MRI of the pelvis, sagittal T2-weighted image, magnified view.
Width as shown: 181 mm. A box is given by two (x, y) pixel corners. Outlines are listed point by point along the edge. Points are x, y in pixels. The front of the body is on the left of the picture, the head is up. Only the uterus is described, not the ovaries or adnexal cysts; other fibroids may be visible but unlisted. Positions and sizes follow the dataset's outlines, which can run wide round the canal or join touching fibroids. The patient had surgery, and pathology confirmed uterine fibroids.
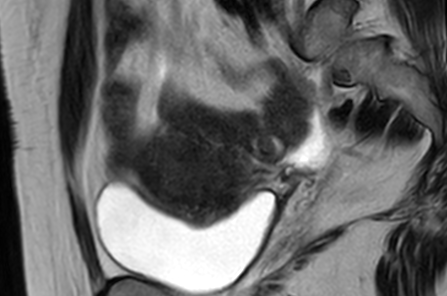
The plane lies through the lateral part of the uterus.
Uterus: outline (161, 135) (184, 135) (214, 145) (238, 147) (255, 163) (255, 179) (227, 205) (209, 211) (167, 205) (153, 194) (136, 166) (145, 146).